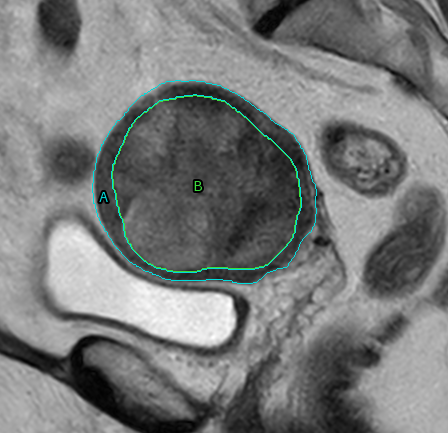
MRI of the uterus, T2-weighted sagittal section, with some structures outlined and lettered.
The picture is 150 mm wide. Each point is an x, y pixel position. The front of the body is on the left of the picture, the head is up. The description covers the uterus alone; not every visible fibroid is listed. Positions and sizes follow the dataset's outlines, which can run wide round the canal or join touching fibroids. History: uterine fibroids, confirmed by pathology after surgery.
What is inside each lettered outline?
A: myometrium
B: fibroid
This image runs through the lateral part of the uterus. There is a 66 x 59 mm intramural fibroid. It lies within the myometrium and reaches the serosal surface. It is heterogeneous on T2, with areas of lower and higher signal.